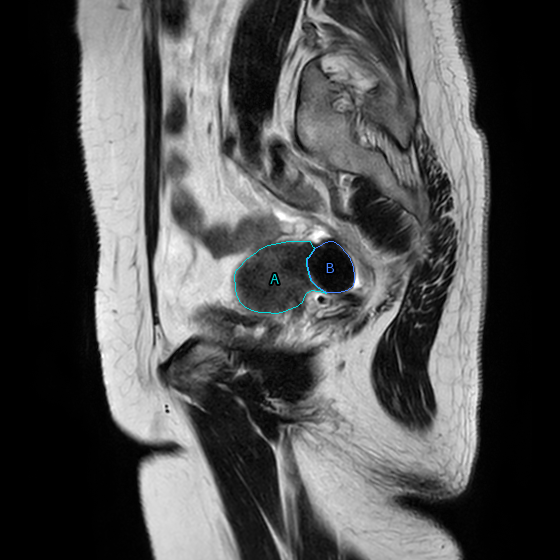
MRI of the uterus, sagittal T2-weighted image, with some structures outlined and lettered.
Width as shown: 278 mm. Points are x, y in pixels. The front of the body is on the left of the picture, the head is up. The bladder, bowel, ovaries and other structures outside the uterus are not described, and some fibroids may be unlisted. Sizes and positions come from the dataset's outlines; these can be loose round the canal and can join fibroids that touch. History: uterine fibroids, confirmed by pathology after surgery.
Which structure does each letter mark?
A: myometrium
B: fibroid
The slice passes through the lateral part of the uterus. A fibroid at (330, 268) measures 27 x 24 mm. It is hypointense to the myometrium on T2.